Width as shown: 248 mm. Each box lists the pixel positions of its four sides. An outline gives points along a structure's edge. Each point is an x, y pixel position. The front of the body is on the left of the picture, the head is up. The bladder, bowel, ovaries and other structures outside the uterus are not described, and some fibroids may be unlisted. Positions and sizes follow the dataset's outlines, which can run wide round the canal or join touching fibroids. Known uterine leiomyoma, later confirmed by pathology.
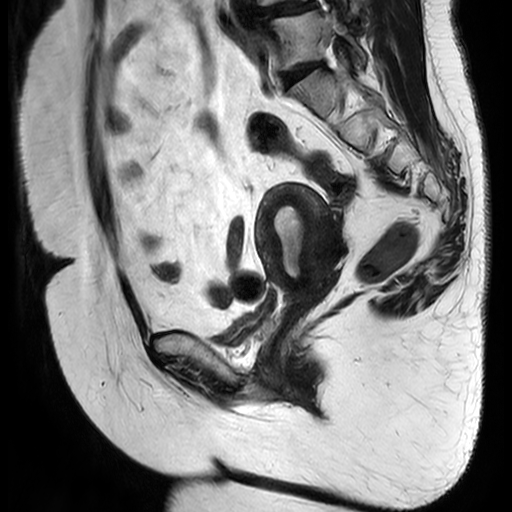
MRI of the female pelvis, sagittal T2 slice, full field of view.
The plane lies through the endometrial canal. There is a 1.9 x 1.5 cm intramural/subserosal myoma in the posterior isthmus. It bulges the serosal contour. The distance from it to the endometrium is 5 mm.
The uterus with any fibroids lies at outline (283, 182) (302, 184) (323, 200) (347, 249) (328, 284) (304, 297) (288, 295) (269, 277) (255, 248) (260, 202) (270, 187).
The endometrial and endocervical canal occupies outline (284, 206) (294, 208) (303, 224) (295, 275) (290, 275) (284, 268) (281, 241) (274, 224) (278, 211).
The myoma occupies outline (326, 243) (343, 244) (347, 249) (337, 266) (332, 267) (329, 273) (318, 267) (310, 253) (315, 247).